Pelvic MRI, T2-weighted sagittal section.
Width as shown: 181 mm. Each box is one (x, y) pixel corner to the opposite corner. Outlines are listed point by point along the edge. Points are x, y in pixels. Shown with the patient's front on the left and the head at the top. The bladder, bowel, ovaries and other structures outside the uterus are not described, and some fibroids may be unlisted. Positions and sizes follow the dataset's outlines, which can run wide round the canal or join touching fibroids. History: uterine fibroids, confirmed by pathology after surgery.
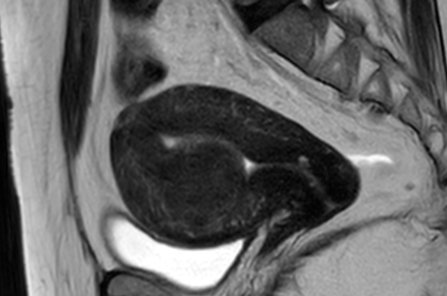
The slice passes through the endometrial and endocervical canals. The uterus lies anteverted. A 3.9 x 3.6 cm submucosal myoma is seen in the anterior uterine body. It borders the endometrium but lies partly within the myometrium. It is about isointense to the myometrium on T2. There is a nabothian cyst of 6 mm.
The whole uterus is seen at box (110, 83) to (357, 247).
The endometrial and endocervical canal occupies outline 206,135 221,137 227,144 238,147 254,163 301,168 336,201 336,206 326,210 319,204 308,180 298,171 263,168 245,177 237,155 220,144 200,141 183,144 177,149 167,149 161,144 161,137 167,136 200,137.
The myoma occupies box (161, 142) to (244, 231).
Nabothian cyst: box (298, 156) to (308, 167).